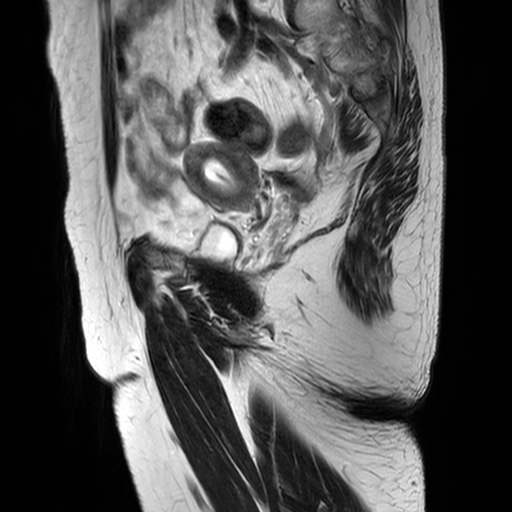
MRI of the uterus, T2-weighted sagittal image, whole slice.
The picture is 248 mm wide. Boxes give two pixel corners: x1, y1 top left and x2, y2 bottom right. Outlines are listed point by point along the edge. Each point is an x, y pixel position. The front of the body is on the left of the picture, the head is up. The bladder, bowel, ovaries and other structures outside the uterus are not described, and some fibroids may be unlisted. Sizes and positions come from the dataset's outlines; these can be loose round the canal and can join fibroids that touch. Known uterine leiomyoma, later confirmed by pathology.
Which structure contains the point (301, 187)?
Fibroid.
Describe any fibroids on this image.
A 26 x 14 mm fibroid is seen in the posterior isthmus at (301, 187). It is larger on neighboring slices. It has heterogeneous T2 signal.
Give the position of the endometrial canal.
Box x1=202 y1=158 x2=239 y2=193.
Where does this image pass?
This image runs through the endometrial canal.